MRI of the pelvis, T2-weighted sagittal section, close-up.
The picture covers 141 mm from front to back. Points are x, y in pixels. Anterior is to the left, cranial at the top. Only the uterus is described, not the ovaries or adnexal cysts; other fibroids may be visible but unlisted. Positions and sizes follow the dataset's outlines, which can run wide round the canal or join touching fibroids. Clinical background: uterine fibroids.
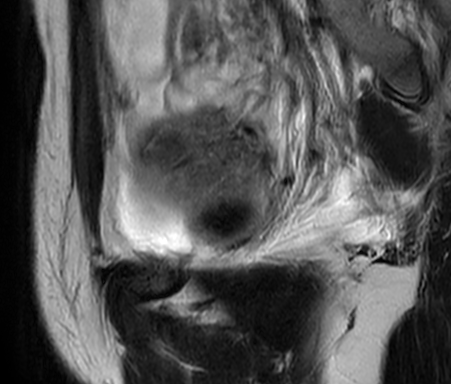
Level: through the lateral part of the uterus. There is a 22 x 14 mm intramural myoma. On T2 it is hypointense relative to the myometrium.
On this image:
- Myometrium: (182, 162)
- Myoma: (220, 220)